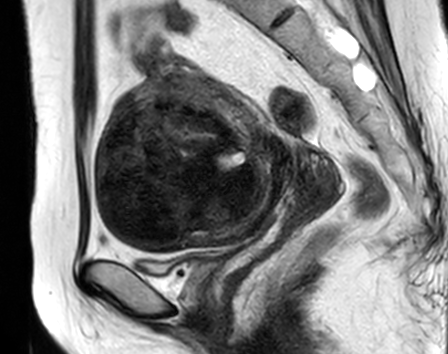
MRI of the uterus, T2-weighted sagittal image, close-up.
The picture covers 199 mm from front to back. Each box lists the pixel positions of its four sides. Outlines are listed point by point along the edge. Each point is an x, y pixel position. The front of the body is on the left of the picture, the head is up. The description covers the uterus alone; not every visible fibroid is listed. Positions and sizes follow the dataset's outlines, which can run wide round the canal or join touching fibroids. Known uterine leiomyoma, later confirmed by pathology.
Findings: The plane lies through the lateral part of the uterus. At least two fibroids are seen. Fibroid 1 at (164, 171): 76 x 66 mm, intramural/subserosal, T2 hypointense to the myometrium. Fibroid 2 at (125, 99): 12 x 6 mm, intramural/subserosal.
Impression: Multiple uterine fibroids, the largest 76 x 66 mm in this plane.